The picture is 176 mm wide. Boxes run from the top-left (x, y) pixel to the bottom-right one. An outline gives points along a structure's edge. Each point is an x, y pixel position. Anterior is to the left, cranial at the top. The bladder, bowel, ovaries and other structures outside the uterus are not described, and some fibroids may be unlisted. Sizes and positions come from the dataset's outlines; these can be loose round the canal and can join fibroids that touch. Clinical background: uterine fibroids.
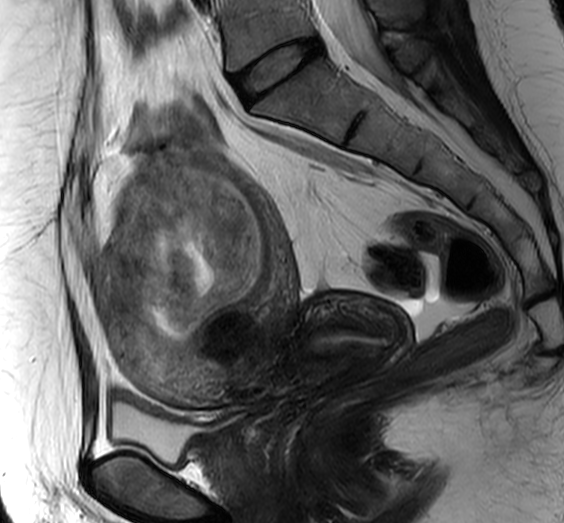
MRI of the female pelvis, sagittal T2-weighted image, magnified view.
This image runs through the endocervical canal and the edge of the endometrial canal. At least two fibroids are seen. Fibroid 1: 5.1 x 4.2 cm. Fibroid 2: 2.1 x 1.5 cm, T2 hypointense to the myometrium.
The whole uterus occupies outline 199,148 227,158 273,204 290,236 303,300 343,288 394,301 410,332 392,355 350,377 232,403 171,405 128,382 106,345 93,262 110,235 118,191 140,164 154,152.
Endocervical canal: outline 333,333 375,335 387,340 388,346 356,345 329,350 312,348 311,340 314,337.
The endometrium lies at outline 150,303 165,317 169,327 173,331 180,332 191,326 190,330 180,338 176,338 168,334 160,327 152,314.
Fibroid 1 lies at outline 177,170 220,178 239,191 259,238 252,286 180,331 143,297 130,245 142,186.
Fibroid 2: outline 231,313 245,314 254,322 254,336 249,346 230,365 200,359 198,353 207,327.